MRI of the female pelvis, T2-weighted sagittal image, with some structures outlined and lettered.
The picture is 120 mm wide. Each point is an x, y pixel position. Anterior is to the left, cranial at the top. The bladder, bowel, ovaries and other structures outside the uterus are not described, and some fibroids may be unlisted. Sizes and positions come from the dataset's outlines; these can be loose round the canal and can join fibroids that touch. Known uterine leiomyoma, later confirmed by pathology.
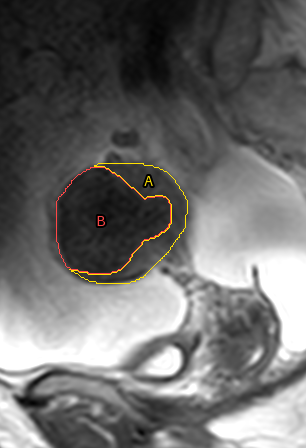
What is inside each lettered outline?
A: myometrium
B: fibroid
The plane lies through the lateral part of the uterus, away from the endometrium. An intramural/subserosal fibroid measures 48 x 41 mm. On T2 it is hypointense relative to the myometrium.